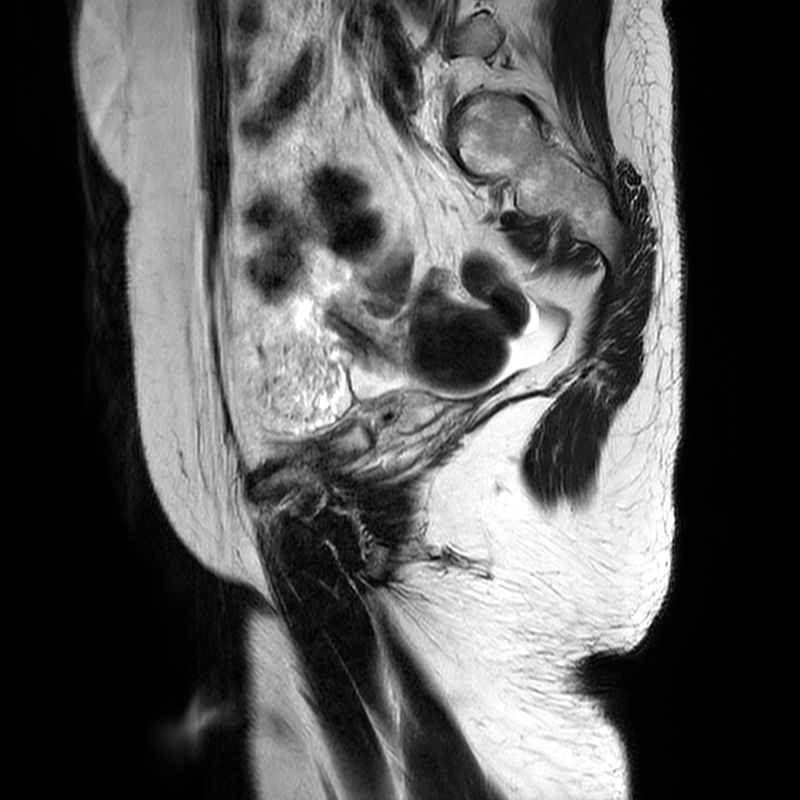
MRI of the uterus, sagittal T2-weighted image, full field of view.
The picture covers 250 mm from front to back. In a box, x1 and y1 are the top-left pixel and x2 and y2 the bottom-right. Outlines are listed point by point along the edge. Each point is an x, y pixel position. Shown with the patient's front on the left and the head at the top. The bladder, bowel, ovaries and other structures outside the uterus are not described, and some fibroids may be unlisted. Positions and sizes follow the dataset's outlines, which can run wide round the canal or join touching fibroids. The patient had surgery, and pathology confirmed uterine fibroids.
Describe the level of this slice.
This image runs through a fibroid, away from the endometrium.
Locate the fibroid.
Box x1=410 y1=304 x2=504 y2=391.
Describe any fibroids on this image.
A fibroid measures 32 x 30 mm. It is T2 hypointense to the myometrium.